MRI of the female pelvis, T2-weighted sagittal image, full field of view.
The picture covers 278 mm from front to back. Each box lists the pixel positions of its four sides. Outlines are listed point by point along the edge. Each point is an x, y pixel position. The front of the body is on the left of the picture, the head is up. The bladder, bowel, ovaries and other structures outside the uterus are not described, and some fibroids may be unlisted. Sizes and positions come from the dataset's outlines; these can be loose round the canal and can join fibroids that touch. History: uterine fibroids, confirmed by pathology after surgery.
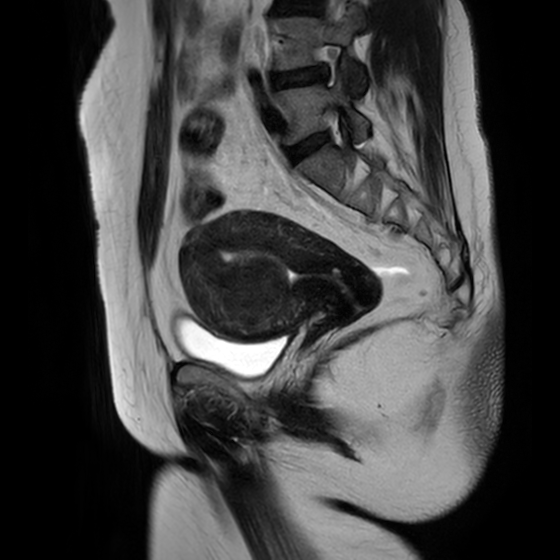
The slice passes through the endometrial and endocervical canals. Anteverted uterus. A submucosal fibroid in the anterior uterine body measures 3.9 x 3.6 cm. It is about isointense to the myometrium on T2. There is a nabothian cyst of 6 mm.